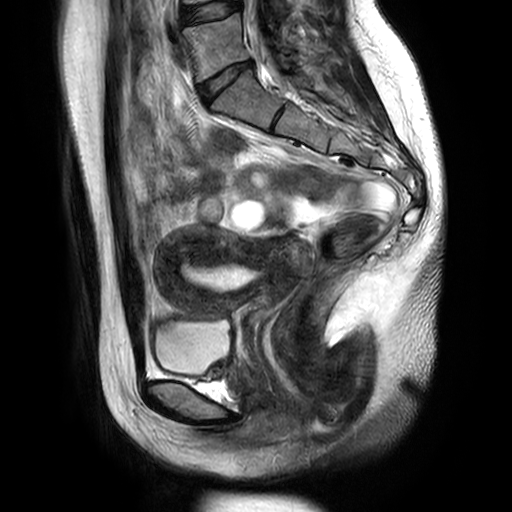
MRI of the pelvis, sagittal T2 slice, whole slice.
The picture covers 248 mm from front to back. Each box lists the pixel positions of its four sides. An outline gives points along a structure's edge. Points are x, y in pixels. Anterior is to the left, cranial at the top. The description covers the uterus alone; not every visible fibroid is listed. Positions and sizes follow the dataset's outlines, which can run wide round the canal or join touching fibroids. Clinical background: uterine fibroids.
The plane lies through the body of the uterus and its endometrium. Endometrial thickness is about 11 mm here.
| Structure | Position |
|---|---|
| whole uterus | outline (193, 223) (255, 238) (300, 237) (306, 257) (299, 284) (276, 303) (255, 299) (229, 314) (199, 314) (170, 304) (154, 285) (155, 251) (170, 234) |
| endometrial and endocervical canal | outline (183, 264) (199, 268) (234, 264) (261, 273) (235, 288) (219, 292) (188, 281) (181, 271) |